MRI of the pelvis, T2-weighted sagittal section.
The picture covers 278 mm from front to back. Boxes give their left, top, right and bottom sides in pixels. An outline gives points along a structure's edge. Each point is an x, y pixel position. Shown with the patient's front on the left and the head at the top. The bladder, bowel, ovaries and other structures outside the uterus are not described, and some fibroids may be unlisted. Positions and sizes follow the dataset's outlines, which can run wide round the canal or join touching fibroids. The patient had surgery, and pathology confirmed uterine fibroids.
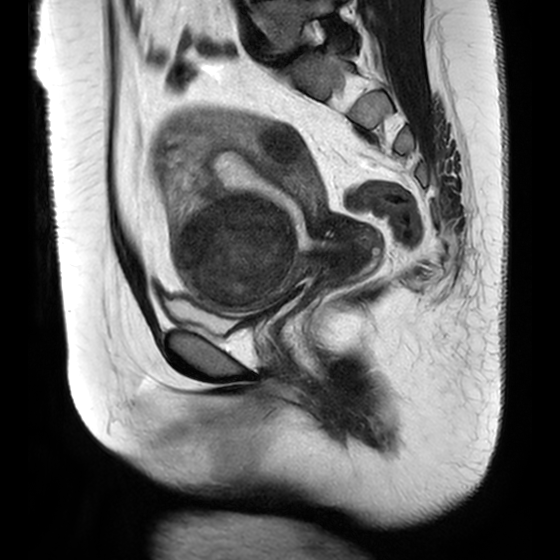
Level: through the endometrial canal. Two fibroids are recorded on this image. Fibroid 1: 6.2 x 5.5 cm, transmural (submucosal/subserosal), in the anterior uterine body. Fibroid 2: 2.3 x 2.1 cm, intramural/subserosal, in the posterior uterine body. Both are T2 hypointense to the myometrium. Fibroid 1 takes up nearly the full thickness of the myometrium, from endometrium to serosa.
The whole uterus occupies outline (191, 109) (280, 121) (295, 128) (323, 181) (329, 208) (374, 231) (371, 262) (348, 277) (303, 279) (282, 297) (249, 311) (220, 311) (200, 303) (178, 279) (170, 258) (168, 221) (153, 159) (165, 120).
The endometrial and endocervical canal lies at outline (224, 152) (233, 152) (240, 156) (260, 177) (289, 195) (299, 204) (303, 212) (306, 232) (309, 236) (333, 243) (336, 245) (335, 248) (301, 250) (293, 218) (281, 204) (257, 192) (225, 187) (217, 176) (213, 162) (218, 155).
Fibroid 1 is seen at outline (234, 193) (257, 193) (281, 205) (292, 218) (297, 238) (279, 283) (239, 306) (205, 296) (185, 278) (176, 258) (178, 238) (189, 220).
Fibroid 2 occupies outline (275, 121) (295, 128) (304, 142) (305, 145) (295, 160) (277, 161) (266, 154) (259, 145) (263, 132).